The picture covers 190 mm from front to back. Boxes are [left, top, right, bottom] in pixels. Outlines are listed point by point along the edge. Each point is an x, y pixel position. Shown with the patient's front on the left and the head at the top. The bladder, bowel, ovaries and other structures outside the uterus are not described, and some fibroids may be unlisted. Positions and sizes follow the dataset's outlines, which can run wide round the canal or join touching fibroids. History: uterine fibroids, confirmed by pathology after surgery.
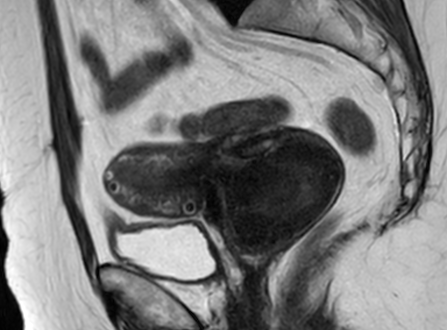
MRI of the pelvis, T2-weighted sagittal section, magnified view.
The slice passes through the uterine canal. There is a 5.8 x 4.1 cm fibroid.
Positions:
- Uterus with any fibroids: box [104, 134, 340, 249]
- Uterine canal: box [219, 190, 226, 212]
- Fibroid: box [224, 134, 340, 249]